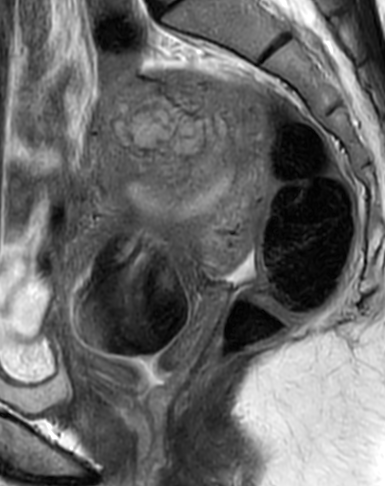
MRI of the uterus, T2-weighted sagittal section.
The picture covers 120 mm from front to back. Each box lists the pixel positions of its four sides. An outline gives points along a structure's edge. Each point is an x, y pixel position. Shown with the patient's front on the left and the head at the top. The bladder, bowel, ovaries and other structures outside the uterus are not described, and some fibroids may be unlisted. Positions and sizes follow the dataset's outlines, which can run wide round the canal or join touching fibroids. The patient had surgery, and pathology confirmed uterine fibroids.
This image runs through the endometrial and endocervical canals. In this plane the uterus measures 104 x 60 mm, leiomyomas included. Two leiomyomas are recorded on this image. Leiomyoma 1: 41 x 35 mm, T2 hypointense to the myometrium. Leiomyoma 2: 40 x 23 mm.
[{"name": "uterus", "at": "outline (159, 66) (203, 70) (256, 96) (270, 122) (271, 153) (248, 254) (207, 279) (205, 320) (176, 370) (126, 391) (69, 359) (57, 323) (60, 271) (65, 247) (87, 218) (83, 139) (94, 105) (121, 75)"}, {"name": "endometrium", "at": "outline (229, 174) (232, 175) (232, 184) (226, 194) (206, 211) (183, 218) (165, 218) (142, 208) (128, 189) (129, 186) (136, 185) (165, 204) (180, 204) (206, 193)"}, {"name": "endometrial and endocervical canal", "at": "outline (91, 263) (90, 276) (73, 295) (73, 329) (92, 348) (135, 357) (162, 350) (187, 321) (188, 300) (179, 274) (188, 294) (189, 319) (155, 360) (164, 373) (160, 382) (145, 383) (129, 360) (104, 356) (86, 347) (73, 331) (70, 296) (78, 278)"}, {"name": "leiomyoma 1", "at": "outline (137, 230) (164, 239) (187, 300) (187, 316) (162, 349) (135, 356) (100, 350) (79, 338) (73, 300) (91, 276) (104, 245) (118, 234)"}, {"name": "leiomyoma 2", "at": "outline (159, 89) (223, 105) (233, 119) (231, 145) (208, 156) (176, 159) (142, 158) (127, 149) (110, 129) (117, 97)"}]